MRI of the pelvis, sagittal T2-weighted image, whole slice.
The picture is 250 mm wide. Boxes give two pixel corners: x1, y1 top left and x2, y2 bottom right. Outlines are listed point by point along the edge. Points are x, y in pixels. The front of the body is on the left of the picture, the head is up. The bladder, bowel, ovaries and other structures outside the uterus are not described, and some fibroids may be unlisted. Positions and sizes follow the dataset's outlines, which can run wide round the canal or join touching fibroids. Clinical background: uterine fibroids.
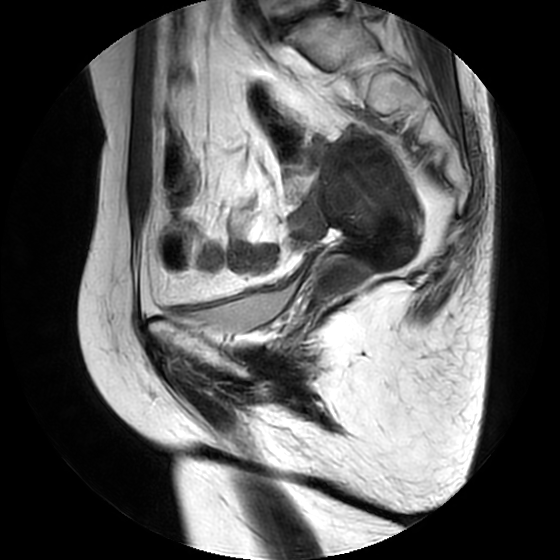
The plane lies through the endometrial canal. Two fibroids are recorded on this image. Fibroid 1: 20 x 6 mm, intramural/subserosal. Fibroid 2: 15 x 7 mm. Both are hypointense to the myometrium on T2. Fibroid 1 lies mostly within the myometrium and has a subserosal part.
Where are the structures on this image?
The uterus with any fibroids is seen at box x1=319 y1=133 x2=420 y2=272.
Endometrium: outline 346,174 352,183 354,184 372,202 373,202 374,203 374,205 370,205 369,204 369,203 361,194 360,191 348,180 346,176.
Fibroid 1 lies at box x1=338 y1=137 x2=382 y2=152.
Fibroid 2 occupies box x1=357 y1=150 x2=389 y2=164.